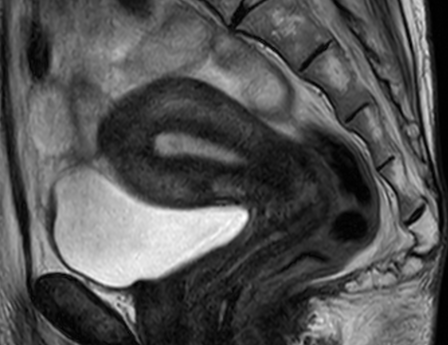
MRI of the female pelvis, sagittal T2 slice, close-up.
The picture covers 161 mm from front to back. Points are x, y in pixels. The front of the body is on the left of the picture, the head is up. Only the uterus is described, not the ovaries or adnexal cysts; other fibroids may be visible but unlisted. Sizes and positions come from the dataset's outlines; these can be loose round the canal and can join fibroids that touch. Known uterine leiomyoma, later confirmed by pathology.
Level: through the body of the uterus and its endometrium. Endometrial thickness is about 8 mm here.
The myometrium is seen at (278, 177).
Endometrium: (168, 143).